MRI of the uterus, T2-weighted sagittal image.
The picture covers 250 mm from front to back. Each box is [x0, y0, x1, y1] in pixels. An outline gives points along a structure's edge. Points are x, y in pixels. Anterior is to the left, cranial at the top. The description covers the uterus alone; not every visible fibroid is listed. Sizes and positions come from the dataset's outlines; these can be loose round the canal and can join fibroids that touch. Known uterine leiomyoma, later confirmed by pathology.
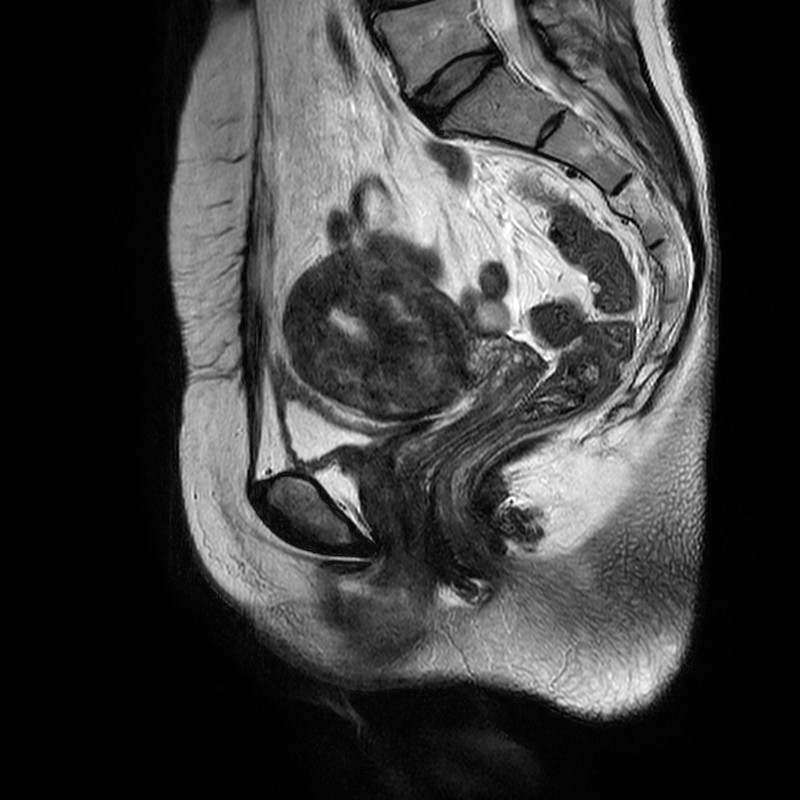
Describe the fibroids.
A leiomyoma measures 3.1 x 2.7 cm. It is larger on neighboring slices. It has heterogeneous T2 signal.
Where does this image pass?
The slice passes through the endometrial canal.
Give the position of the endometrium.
Outline 333,311 339,311 361,323 366,334 364,339 351,334 342,325 334,323 330,319.
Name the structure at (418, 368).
Leiomyoma.